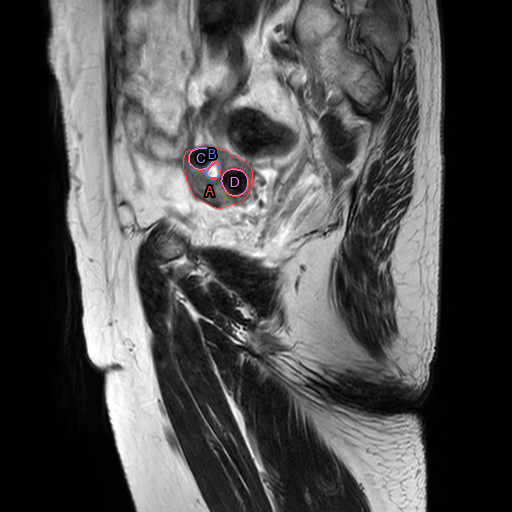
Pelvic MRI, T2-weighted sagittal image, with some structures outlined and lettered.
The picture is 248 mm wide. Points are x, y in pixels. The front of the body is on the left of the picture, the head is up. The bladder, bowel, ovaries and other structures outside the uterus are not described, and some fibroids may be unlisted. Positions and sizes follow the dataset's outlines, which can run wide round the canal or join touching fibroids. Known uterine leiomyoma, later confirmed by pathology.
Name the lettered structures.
A: myometrium
B: endometrium
C: fibroid 2
D: fibroid 1
The plane lies through the myometrium, at the margin of the endometrial canal. This slice shows at least two fibroids. Fibroid 1 at (235, 182): 14 x 13 mm, intramural. Fibroid 2 at (201, 158): 13 x 11 mm, intramural/subserosal. Both are hypointense to the myometrium on T2.